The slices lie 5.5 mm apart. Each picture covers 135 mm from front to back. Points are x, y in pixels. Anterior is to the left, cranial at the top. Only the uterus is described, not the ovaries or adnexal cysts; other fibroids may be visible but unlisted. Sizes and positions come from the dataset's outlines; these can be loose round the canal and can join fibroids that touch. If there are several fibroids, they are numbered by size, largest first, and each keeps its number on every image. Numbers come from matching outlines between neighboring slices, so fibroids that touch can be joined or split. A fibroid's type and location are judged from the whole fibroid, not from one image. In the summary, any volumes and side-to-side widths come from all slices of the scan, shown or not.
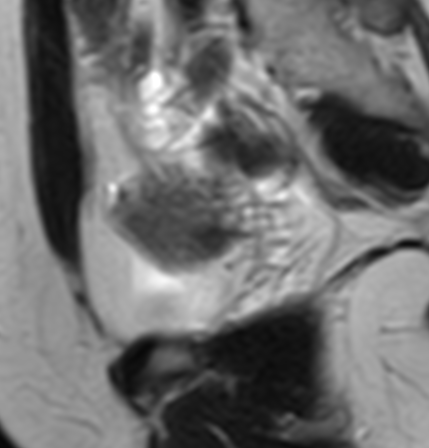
MRI of the uterus: 8 sagittal T2 slices, from the patient's right to left.
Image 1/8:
Level: through the right lateral part of the uterus, away from the endometrium.
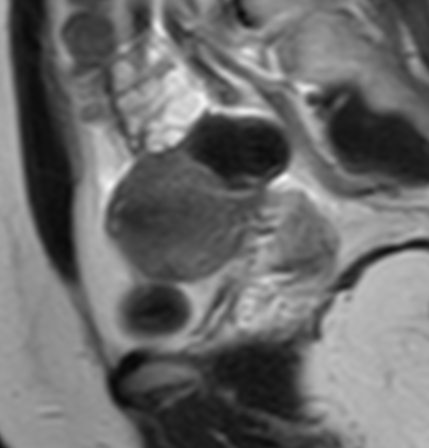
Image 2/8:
The slice passes through the right lateral part of the uterus. At least two fibroids are seen. Fibroid 1 at (231, 147): 34 x 21 mm, intramural/subserosal, in the posterior body just above the isthmus, T2 hypointense to the myometrium. Fibroid 2 at (150, 311): 25 x 18 mm, subserosal, off the anterior fundus.
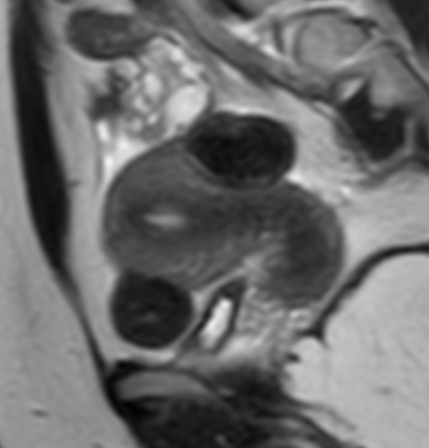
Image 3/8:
The slice passes through the body of the uterus and its endometrium. This slice shows at least two fibroids. Fibroid 1 at (236, 147): 35 x 25 mm, intramural/subserosal, in the posterior body just above the isthmus. Fibroid 2 at (150, 311): 28 x 25 mm, subserosal, off the anterior fundus. Both are hypointense to the myometrium on T2. The distance from fibroid 1 to the endometrium is 14 mm.
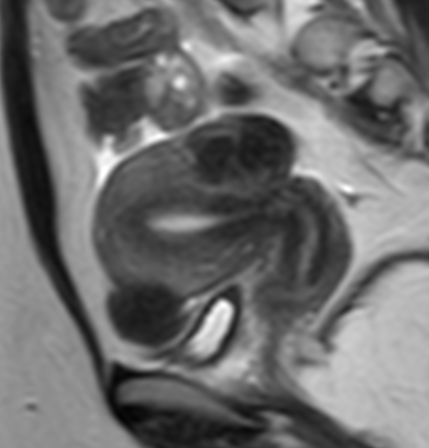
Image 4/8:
The slice passes along the endocervical canal and up the endometrial canal. At least two fibroids are seen. Fibroid 1 at (243, 152): 35 x 24 mm, intramural/subserosal, low in the posterior body, near the isthmus. Fibroid 2 at (147, 313): 26 x 20 mm, subserosal, off the anterior fundus. Both are hypointense to the myometrium on T2.
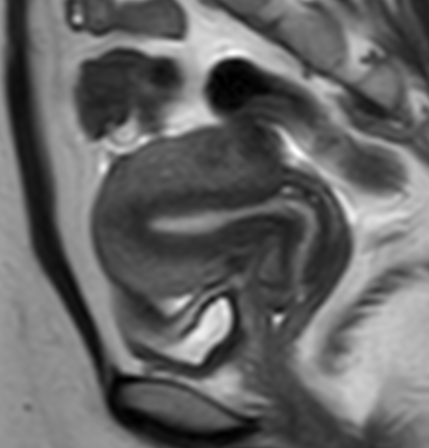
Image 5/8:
This image runs through the endometrial and endocervical canals. This slice shows at least two fibroids. Fibroid 1 at (243, 154): 26 x 23 mm, intramural/subserosal, low in the posterior body, near the isthmus. Fibroid 7 at (238, 260): 7 x 6 mm, intramural/subserosal, in the anterior body. There is a nabothian cyst of 3 mm.
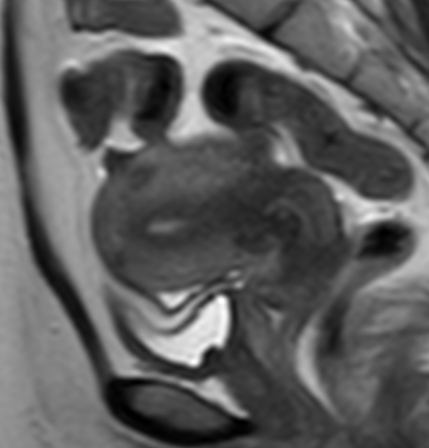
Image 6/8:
Level: through the body of the uterus and its endometrium. At least three fibroids are seen. Fibroid 3 at (258, 243): 12 x 7 mm, intramural, low in the anterior body, near the isthmus, T2 hypointense to the myometrium. Fibroid 4 at (142, 174): 11 x 6 mm, intramural, at the posterior fundus. Fibroid 6 at (121, 258): 6 x 4 mm, intramural, at the anterior fundus.
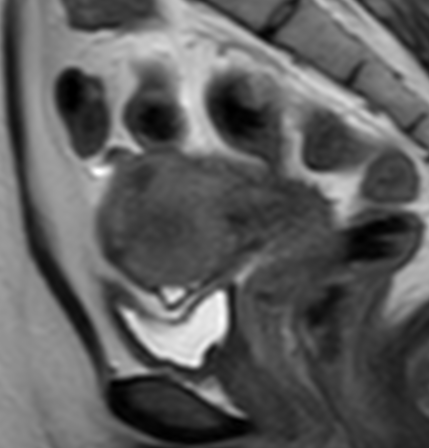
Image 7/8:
Level: through the left lateral part of the uterus, away from the endometrium. This slice shows at least three fibroids. Fibroid 4 at (140, 178): 10 x 6 mm, intramural, in the posterior fundus. Fibroid 5 at (236, 219): 7 x 6 mm, intramural, in the left lateral body just above the isthmus. Fibroid 6 at (114, 253): 8 x 5 mm, intramural, at the anterior fundus.
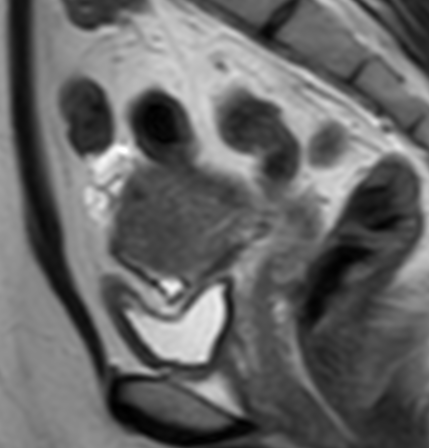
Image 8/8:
This image runs through the left lateral part of the uterus, away from the endometrium. At least one fibroid is seen. Fibroid 8 at (135, 195): 5 x 4 mm, intramural, at the posterior fundus.
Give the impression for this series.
The uterus lies anteverted. Uterine size with any fibroids: about 84 x 76 x 44 mm, 110 mL. There are at least eight fibroids. Fibroid 1, the largest (image 4): 35 x 24 x 22 mm, intramural/subserosal, in the posterior body just above the isthmus, T2 hypointense to the myometrium. Fibroid 2 (image 3): 28 x 25 mm, subserosal, off the anterior fundus, T2 hypointense to the myometrium. Fibroid 3 (image 6): 12 x 7 mm, intramural, low in the anterior body, near the isthmus, T2 hypointense to the myometrium. The fibroids together take up about 20 mL. One nabothian cyst of 3 mm.